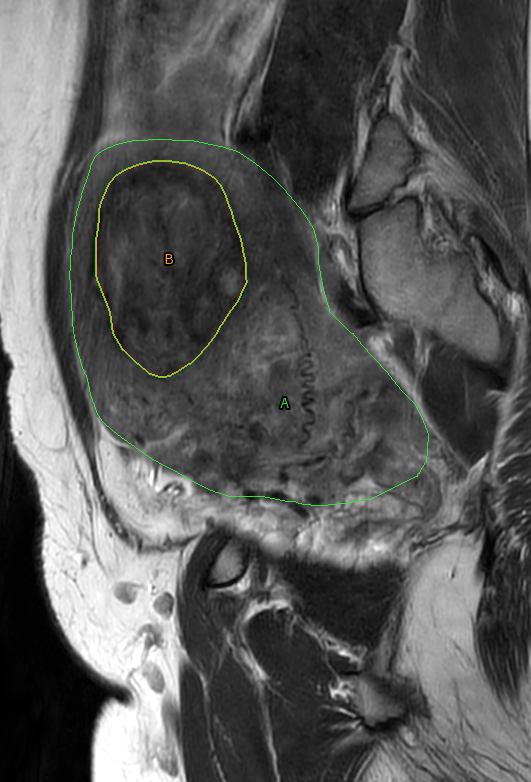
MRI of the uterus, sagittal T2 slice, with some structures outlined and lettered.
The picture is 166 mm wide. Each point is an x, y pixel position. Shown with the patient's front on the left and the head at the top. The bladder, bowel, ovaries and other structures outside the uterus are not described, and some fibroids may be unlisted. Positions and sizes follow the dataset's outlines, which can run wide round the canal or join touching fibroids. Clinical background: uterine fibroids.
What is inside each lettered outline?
A: myometrium
B: fibroid
The slice passes through the lateral part of the uterus, away from the endometrium. A 6.8 x 4.7 cm intramural fibroid is seen. On T2 it is hypointense relative to the myometrium.